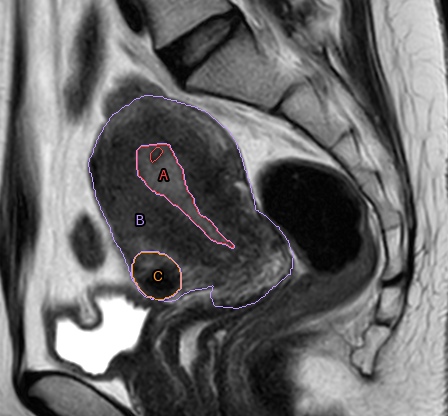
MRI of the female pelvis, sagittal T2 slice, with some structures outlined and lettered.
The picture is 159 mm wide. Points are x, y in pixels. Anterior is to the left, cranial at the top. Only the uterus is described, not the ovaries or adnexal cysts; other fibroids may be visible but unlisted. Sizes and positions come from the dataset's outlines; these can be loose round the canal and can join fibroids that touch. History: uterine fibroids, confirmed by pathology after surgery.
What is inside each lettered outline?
A: endometrial canal
B: myometrium
C: leiomyoma 1
This image runs through the body of the uterus and its endometrium. Two leiomyomas are recorded on this image. Leiomyoma 1 at (156, 275): 2.0 x 1.6 cm, intramural/subserosal, in the anterior body just above the isthmus, heterogeneous T2 signal. Leiomyoma 2 at (158, 151): 6 x 3 mm, submucosal. Leiomyoma 1 lies mostly within the myometrium and has a subserosal part.